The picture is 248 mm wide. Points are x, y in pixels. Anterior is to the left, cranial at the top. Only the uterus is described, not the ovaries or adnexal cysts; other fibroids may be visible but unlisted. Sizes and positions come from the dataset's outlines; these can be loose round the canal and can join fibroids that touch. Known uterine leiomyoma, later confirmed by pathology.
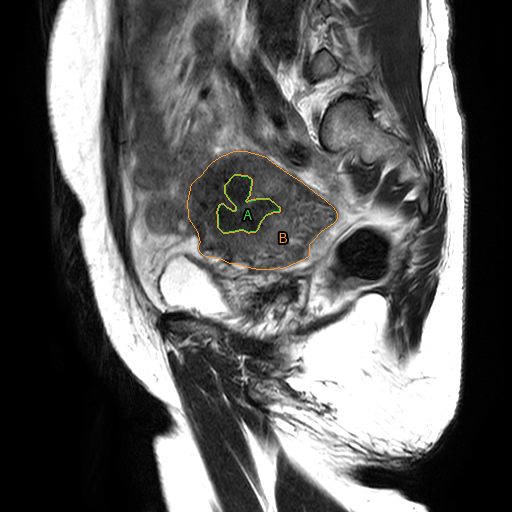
MRI of the pelvis, T2-weighted sagittal section, with lettered outlines.
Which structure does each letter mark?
A: fibroid
B: myometrium
This image runs through the lateral part of the uterus. A fibroid measures 3.1 x 2.9 cm. It is T2 hypointense to the myometrium.